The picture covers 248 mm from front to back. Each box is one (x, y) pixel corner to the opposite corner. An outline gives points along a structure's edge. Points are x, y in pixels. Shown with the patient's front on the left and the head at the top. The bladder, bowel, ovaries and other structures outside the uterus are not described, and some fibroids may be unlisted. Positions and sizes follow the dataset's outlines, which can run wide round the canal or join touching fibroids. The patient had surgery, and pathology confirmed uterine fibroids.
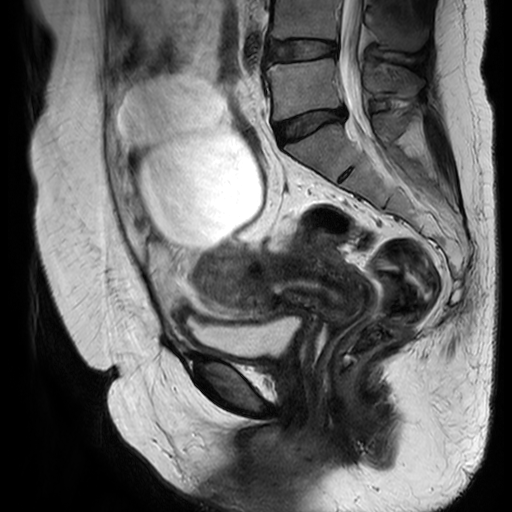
Pelvic MRI, sagittal T2 slice, full field of view.
Findings: Level: along the endocervical canal and up the endometrial canal. An intramural myoma measures 9 x 8 mm. The distance from it to the endometrium is 7 mm.
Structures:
- Uterus: outline 226,238 273,252 320,254 363,283 360,309 334,322 297,306 249,315 209,309 192,286 191,274 201,254
- Endometrial and endocervical canal: outline 294,279 313,279 328,289 339,293 342,300 331,300 305,288 286,288 279,293 275,293 274,284
- Myoma: box (248, 262) to (262, 278)
Impression: Intramural uterine myoma, 9 x 8 mm in this plane.